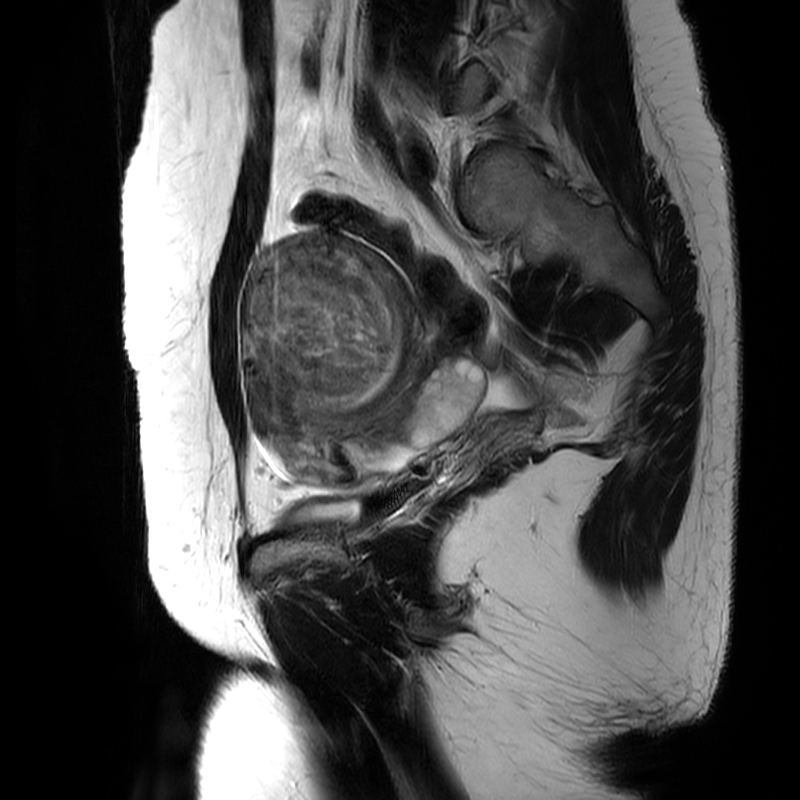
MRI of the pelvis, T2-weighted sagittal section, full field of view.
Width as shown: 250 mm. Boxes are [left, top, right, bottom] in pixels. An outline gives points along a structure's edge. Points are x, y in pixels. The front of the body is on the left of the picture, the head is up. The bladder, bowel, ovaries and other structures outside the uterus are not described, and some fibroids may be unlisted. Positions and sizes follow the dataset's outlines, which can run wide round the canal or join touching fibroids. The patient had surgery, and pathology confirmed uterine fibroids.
The slice passes through the endometrial canal. There is a 5.2 x 4.6 cm transmural (submucosal/subserosal) myoma. It takes up nearly the full thickness of the myometrium, from endometrium to serosa.
On this image:
- Uterus: outline 316,228 382,254 409,289 424,332 422,385 392,456 381,471 343,486 281,476 263,452 247,394 242,299 249,269 277,241
- Endometrial canal: outline 396,309 400,316 401,340 394,376 370,399 355,405 339,407 355,400 374,385 389,363 397,340 397,323 394,313
- Myoma: outline 292,248 348,253 377,279 394,314 388,363 374,384 340,405 288,396 254,354 248,328 254,283 273,256